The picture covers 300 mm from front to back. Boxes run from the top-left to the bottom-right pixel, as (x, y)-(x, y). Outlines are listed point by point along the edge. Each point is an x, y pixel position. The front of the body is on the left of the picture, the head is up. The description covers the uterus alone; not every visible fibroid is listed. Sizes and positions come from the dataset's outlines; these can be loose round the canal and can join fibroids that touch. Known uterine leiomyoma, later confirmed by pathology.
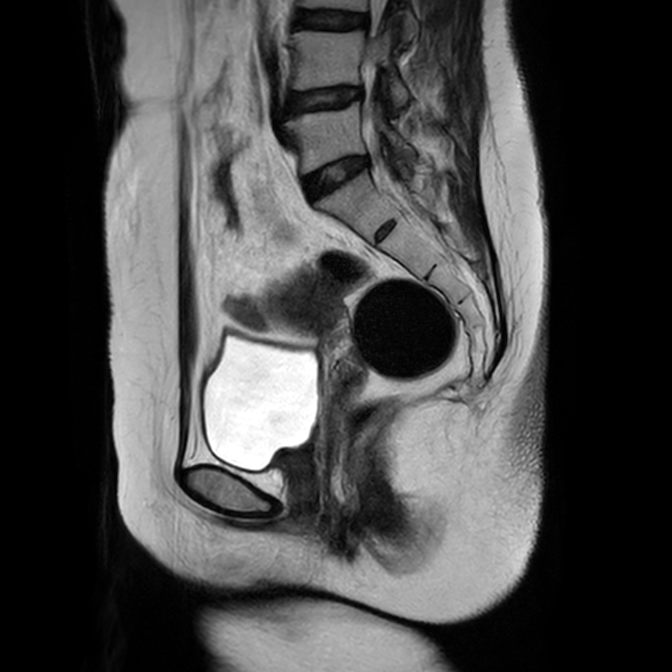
Pelvic MRI, sagittal T2-weighted image, full field of view.
Level: through the lateral part of the uterus, away from the endometrium.
The uterus with any fibroids lies at box (259, 265)-(341, 337).